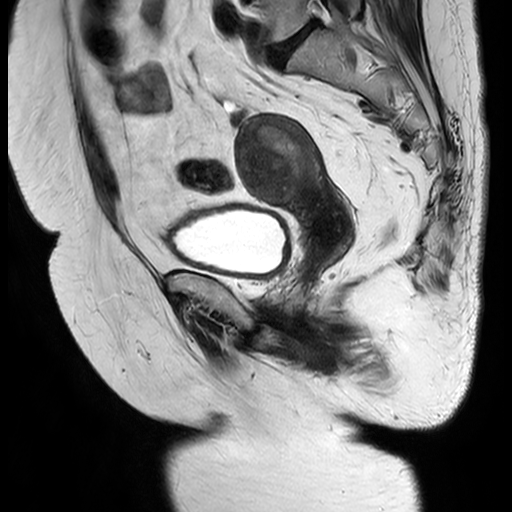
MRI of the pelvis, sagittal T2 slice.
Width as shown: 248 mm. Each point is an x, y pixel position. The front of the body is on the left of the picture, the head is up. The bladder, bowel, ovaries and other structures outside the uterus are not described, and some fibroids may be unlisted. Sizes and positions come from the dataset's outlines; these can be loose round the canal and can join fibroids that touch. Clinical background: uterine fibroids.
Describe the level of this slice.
Level: through the body of the uterus and its endometrium.
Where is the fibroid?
(267, 172).
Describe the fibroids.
A 32 x 25 mm fibroid is seen in the anterior uterine body. It is T2 isointense to the myometrium.
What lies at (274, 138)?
Endometrium.